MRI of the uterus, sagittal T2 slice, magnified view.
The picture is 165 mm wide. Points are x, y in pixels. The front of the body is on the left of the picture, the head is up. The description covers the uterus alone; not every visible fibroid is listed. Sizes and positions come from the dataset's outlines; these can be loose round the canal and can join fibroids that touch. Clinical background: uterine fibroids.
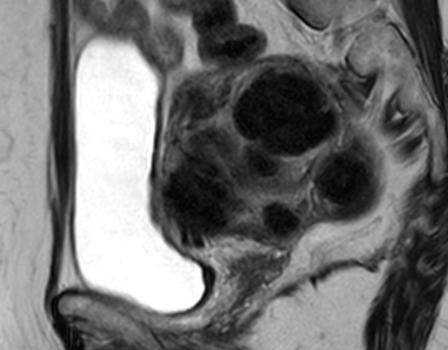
The plane lies through the lateral part of the uterus. This slice shows at least six myomas. Myoma 1: 39 x 31 mm, intramural. Myoma 2: 45 x 27 mm. Myoma 3: 23 x 20 mm. Myoma 4: 26 x 16 mm. Myoma 5: 15 x 12 mm, intramural. Myoma 6: 14 x 11 mm. All are T2 hypointense to the myometrium.
[{"name": "myometrium", "at": "(356, 134)"}, {"name": "myoma 1", "at": "(288, 113)"}, {"name": "myoma 2", "at": "(199, 196)"}, {"name": "myoma 3", "at": "(345, 181)"}, {"name": "myoma 4", "at": "(258, 169)"}, {"name": "myoma 5", "at": "(281, 222)"}, {"name": "myoma 6", "at": "(203, 108)"}]